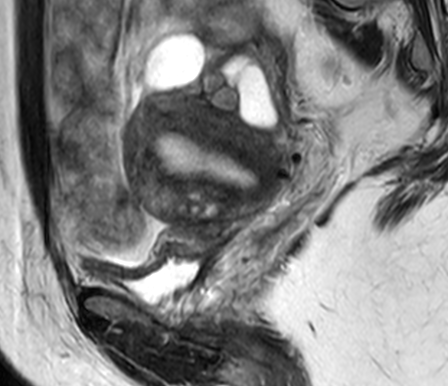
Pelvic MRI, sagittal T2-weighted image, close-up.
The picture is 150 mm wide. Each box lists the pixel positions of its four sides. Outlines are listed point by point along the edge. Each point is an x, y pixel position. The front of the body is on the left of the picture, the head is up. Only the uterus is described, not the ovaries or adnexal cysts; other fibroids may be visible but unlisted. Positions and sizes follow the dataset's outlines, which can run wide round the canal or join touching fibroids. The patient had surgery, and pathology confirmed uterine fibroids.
The slice passes through the endometrial canal. A 20 x 12 mm intramural/subserosal fibroid is seen in the anterior body just above the isthmus at (202, 205). It is T2 isointense to the myometrium. Endometrial thickness is about 11 mm here.